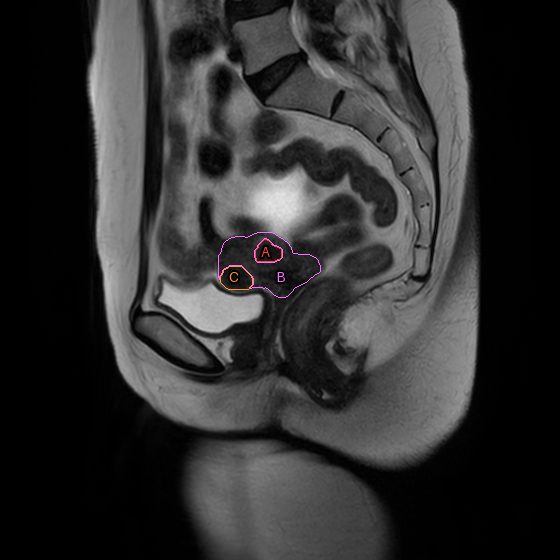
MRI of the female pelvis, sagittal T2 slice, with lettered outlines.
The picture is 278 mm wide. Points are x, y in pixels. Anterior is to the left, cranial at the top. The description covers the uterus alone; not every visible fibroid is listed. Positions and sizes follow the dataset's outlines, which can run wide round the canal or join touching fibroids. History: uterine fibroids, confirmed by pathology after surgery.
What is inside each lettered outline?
A: leiomyoma 2
B: myometrium
C: leiomyoma 1
The plane lies through the myometrium beside the endometrial canal. At least two leiomyomas are seen. Leiomyoma 1 at (234, 277): 17 x 13 mm. Leiomyoma 2 at (266, 252): 14 x 13 mm. Both are T2 hypointense to the myometrium.